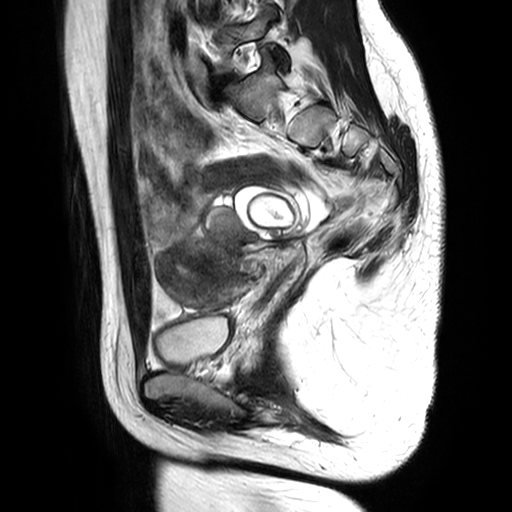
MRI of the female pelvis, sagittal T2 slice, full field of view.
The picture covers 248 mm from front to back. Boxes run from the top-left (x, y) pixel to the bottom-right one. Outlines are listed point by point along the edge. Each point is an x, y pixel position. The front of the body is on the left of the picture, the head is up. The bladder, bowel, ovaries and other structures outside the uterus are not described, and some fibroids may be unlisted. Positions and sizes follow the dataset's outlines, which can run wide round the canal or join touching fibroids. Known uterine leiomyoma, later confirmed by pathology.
Level: through the myometrium, at the margin of the endometrial canal.
The uterus lies at box (154, 238) to (252, 306).
The endometrium occupies outline 177,265 179,265 187,269 187,270 191,274 192,278 188,277 185,275 183,275 180,272 179,269 177,267.